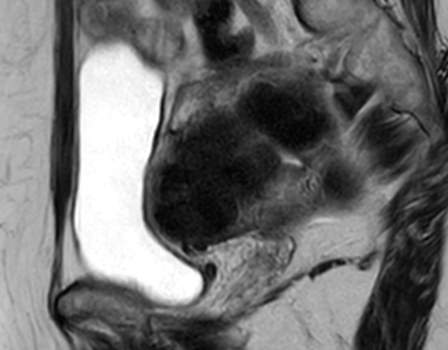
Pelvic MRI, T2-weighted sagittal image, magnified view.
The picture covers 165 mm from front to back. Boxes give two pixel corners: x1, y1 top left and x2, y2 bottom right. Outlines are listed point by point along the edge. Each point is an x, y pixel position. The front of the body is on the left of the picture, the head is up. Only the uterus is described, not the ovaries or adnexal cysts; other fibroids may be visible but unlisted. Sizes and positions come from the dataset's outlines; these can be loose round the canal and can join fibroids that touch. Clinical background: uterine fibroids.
The plane lies through the lateral part of the uterus, away from the endometrium. At least three fibroids are seen. Fibroid 1 at (196, 203): 53 x 41 mm, intramural, reaching the serosa. Fibroid 2 at (296, 117): 38 x 24 mm, intramural. Fibroid 3 at (340, 181): 15 x 14 mm. All are T2 hypointense to the myometrium.